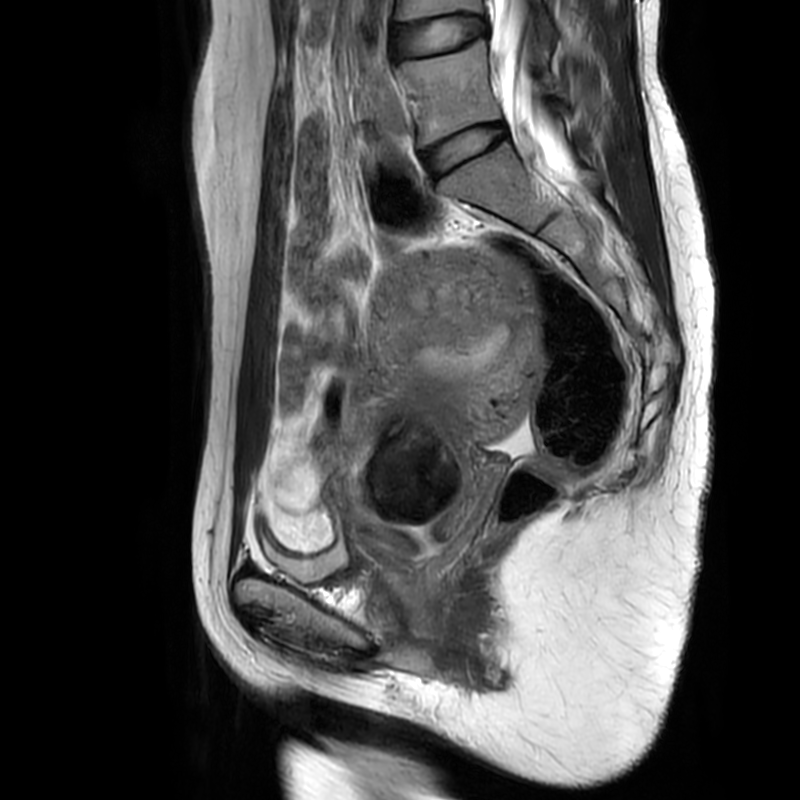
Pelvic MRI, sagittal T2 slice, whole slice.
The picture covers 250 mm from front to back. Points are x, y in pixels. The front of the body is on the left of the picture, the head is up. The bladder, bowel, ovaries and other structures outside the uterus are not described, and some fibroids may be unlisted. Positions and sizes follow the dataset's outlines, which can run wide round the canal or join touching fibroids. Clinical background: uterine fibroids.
The plane lies through the endometrial and endocervical canals. The uterus is 10.0 x 5.9 cm on this image, myomas included. This slice shows at least two myomas. Myoma 1: 3.6 x 3.2 cm, T2 hypointense to the myometrium. Myoma 2: 3.0 x 1.7 cm, T2 isointense to the myometrium. The endometrium is about 6 mm thick on this image.
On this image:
- Myometrium: (470, 412)
- Endometrium: (448, 365)
- Endocervical canal: (421, 533)
- Myoma 1: (412, 478)
- Myoma 2: (456, 292)